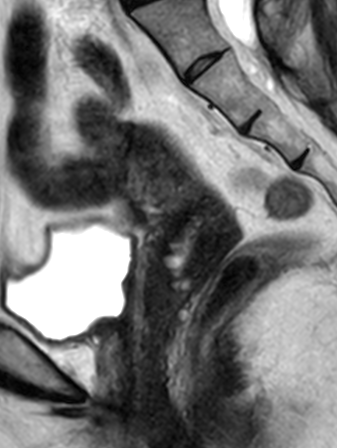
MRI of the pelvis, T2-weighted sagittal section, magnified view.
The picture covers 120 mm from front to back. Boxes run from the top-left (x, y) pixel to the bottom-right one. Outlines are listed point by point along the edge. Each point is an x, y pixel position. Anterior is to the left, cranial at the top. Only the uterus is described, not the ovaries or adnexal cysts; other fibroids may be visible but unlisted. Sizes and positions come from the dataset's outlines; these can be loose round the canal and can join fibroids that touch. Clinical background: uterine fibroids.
Findings: Level: through the endocervical canal, with the endometrium out of plane. An intramural/subserosal leiomyoma measures 9 x 7 mm. A 6 mm nabothian cyst is seen.
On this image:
- Whole uterus: outline 123,120 157,126 179,140 193,169 232,214 232,226 218,238 187,291 159,313 145,300 151,229 144,219 127,221 129,204 108,182 98,157 101,138
- Endocervical canal: outline 200,217 183,263 187,291 182,291 175,286 175,275 171,268 180,264 180,257 176,254 168,260 168,257 173,253 172,243 180,231 191,219
- Leiomyoma: box (126, 201) to (144, 225)
- Nabothian cyst: box (168, 255) to (179, 267)
Impression: Intramural/subserosal uterine leiomyoma, 9 x 7 mm in this plane.